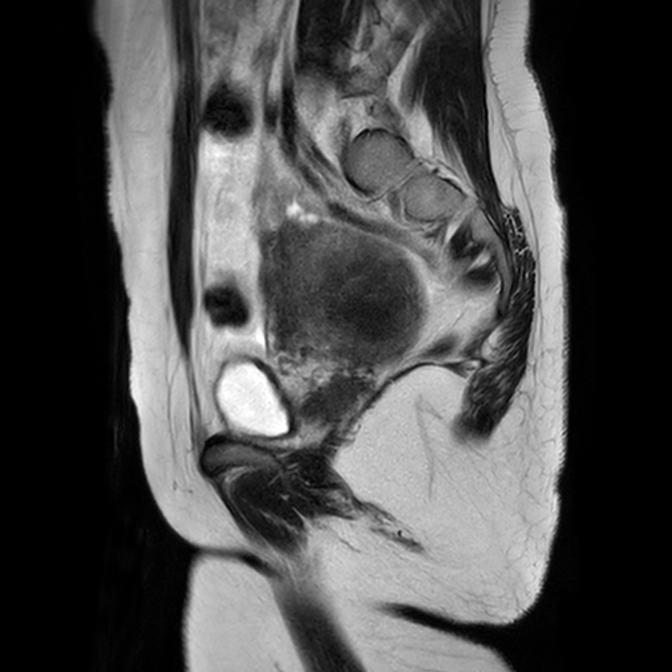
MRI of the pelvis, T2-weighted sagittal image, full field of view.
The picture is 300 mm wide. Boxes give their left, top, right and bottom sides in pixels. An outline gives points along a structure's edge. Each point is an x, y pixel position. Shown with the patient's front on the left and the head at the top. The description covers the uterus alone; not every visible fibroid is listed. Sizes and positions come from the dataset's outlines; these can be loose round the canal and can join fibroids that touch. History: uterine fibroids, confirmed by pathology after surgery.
Findings: Level: through the lateral part of the uterus, away from the endometrium. There is a 3.8 x 3.0 cm leiomyoma. It is T2 hypointense to the myometrium.
Impression: Uterine leiomyoma, 3.8 x 3.0 cm in this plane.